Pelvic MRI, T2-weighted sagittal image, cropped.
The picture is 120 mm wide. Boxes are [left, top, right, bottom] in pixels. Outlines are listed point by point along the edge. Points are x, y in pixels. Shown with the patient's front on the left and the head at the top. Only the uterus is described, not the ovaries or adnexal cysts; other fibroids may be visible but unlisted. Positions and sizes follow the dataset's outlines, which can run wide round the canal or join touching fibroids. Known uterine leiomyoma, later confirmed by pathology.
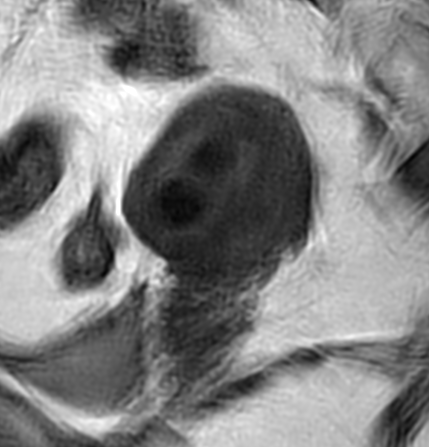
This image runs through the myometrium, with the endometrium out of plane. This slice shows at least two myomas. Myoma 1: 17 x 14 mm, intramural. Myoma 2: 14 x 11 mm, intramural. Both are hypointense to the myometrium on T2.
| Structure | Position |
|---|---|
| uterus with any fibroids | outline 223,85 277,93 293,111 309,154 306,243 285,261 175,271 131,227 125,192 181,108 |
| myoma 1 | outline 175,178 200,181 208,188 205,214 191,223 176,226 163,221 153,208 154,198 162,185 |
| myoma 2 | outline 221,134 232,141 235,150 232,165 224,170 213,173 195,172 191,168 191,159 198,147 208,137 |